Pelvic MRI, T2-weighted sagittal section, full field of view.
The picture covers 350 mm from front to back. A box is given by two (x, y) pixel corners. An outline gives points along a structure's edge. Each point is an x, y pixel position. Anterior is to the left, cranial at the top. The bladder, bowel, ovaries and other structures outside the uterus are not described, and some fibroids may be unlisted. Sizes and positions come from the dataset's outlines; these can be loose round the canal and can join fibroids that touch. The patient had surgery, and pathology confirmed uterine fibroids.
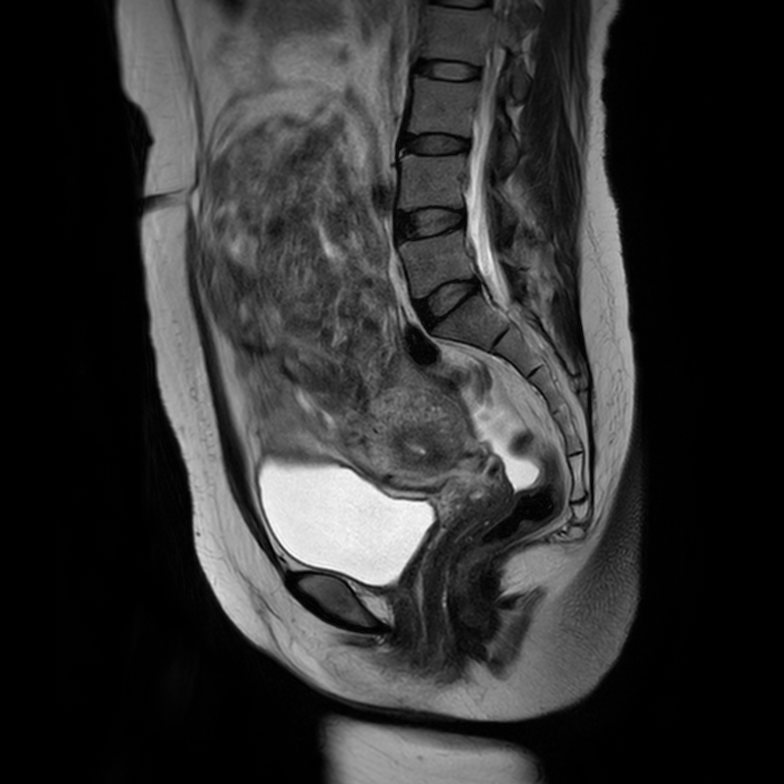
The plane lies through the edge of the endometrial canal. A 172 x 86 mm subserosal fibroid is seen off the fundus. It is T2 isointense to the myometrium.
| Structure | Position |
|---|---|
| uterus | box (198, 80)-(485, 487) |
| endometrium | box (404, 440)-(426, 454) |
| fibroid | outline (294, 80) (319, 82) (340, 92) (364, 123) (371, 198) (389, 249) (387, 275) (402, 349) (384, 369) (378, 394) (349, 417) (352, 454) (346, 458) (335, 452) (274, 449) (253, 430) (236, 374) (235, 349) (216, 324) (200, 274) (198, 209) (212, 123) (234, 93) |